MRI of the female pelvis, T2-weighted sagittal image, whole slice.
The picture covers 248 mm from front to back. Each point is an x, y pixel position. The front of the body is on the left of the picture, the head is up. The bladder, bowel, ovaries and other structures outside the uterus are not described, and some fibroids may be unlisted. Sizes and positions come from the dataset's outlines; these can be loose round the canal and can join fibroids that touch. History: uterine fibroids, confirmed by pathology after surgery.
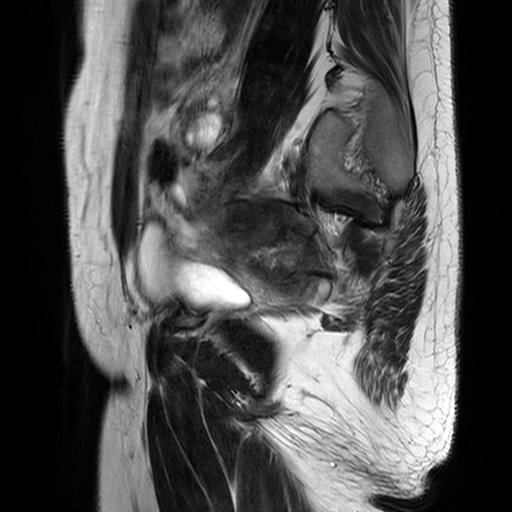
Level: through a fibroid, away from the endometrium. There is a 5.2 x 3.7 cm fibroid. It is larger on neighboring slices.